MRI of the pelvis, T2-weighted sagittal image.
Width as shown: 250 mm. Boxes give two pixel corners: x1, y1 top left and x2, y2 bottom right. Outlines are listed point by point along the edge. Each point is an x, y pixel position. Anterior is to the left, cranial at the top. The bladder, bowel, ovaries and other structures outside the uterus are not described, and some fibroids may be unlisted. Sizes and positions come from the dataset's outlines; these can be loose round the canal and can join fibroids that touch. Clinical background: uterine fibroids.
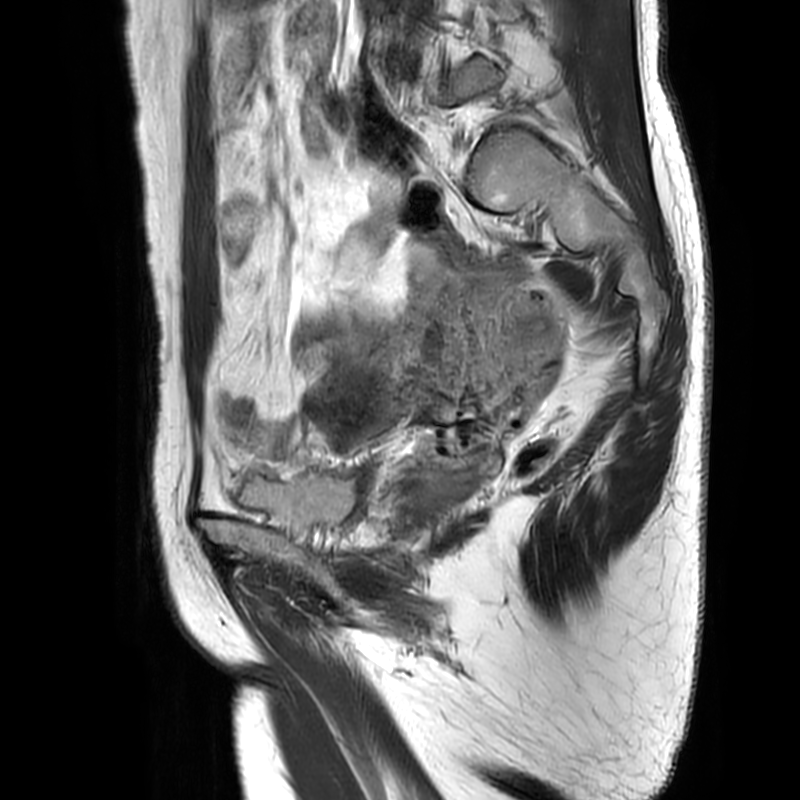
The slice passes through the edge of the endometrial canal. There is a 3.4 x 3.0 cm subserosal fibroid off the anterior body. It is T2 hypointense to the myometrium.